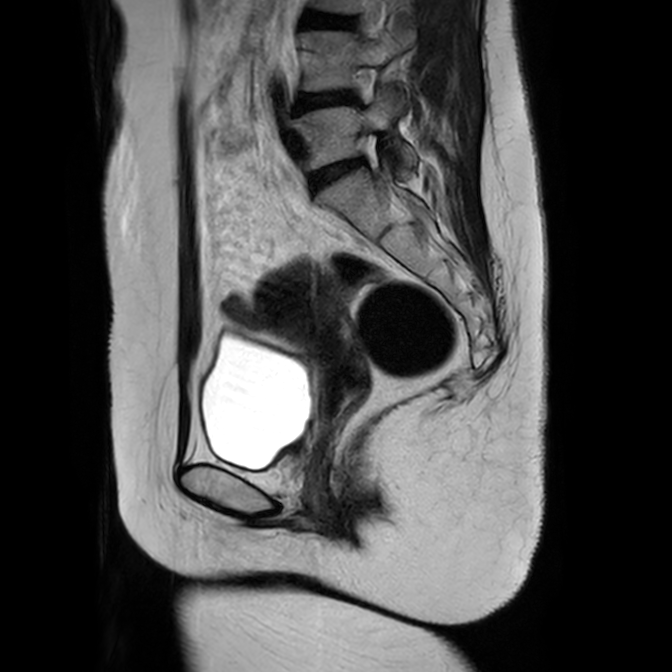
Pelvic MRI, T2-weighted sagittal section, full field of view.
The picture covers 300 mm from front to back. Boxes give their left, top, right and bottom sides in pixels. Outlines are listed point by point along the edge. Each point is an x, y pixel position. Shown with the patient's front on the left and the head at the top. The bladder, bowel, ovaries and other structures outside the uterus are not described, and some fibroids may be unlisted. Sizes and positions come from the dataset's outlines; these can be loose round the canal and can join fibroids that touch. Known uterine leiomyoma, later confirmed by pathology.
Level: through the endocervical canal, with the endometrium out of plane. There is a 24 x 20 mm intramural fibroid at (288, 299). This slice cuts it off-center. On T2 it is hypointense relative to the myometrium.